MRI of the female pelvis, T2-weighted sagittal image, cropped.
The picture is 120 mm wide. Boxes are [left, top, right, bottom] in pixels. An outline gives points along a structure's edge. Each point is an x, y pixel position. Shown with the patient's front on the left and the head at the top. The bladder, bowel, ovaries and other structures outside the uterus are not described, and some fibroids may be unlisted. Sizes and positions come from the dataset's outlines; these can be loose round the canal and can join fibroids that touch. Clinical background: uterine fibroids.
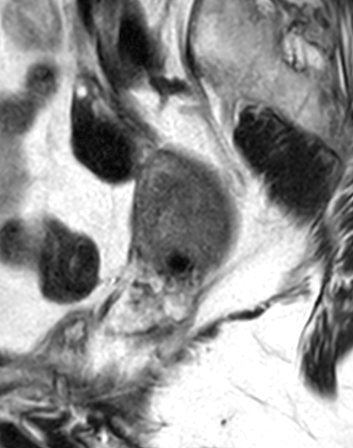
The slice passes through the lateral part of the uterus, away from the endometrium. A 9 x 7 mm intramural fibroid is seen.
The uterus with any fibroids lies at outline 164,146 212,164 238,215 231,253 193,284 167,286 154,265 132,262 135,178.
The fibroid lies at box [166, 251, 190, 271].